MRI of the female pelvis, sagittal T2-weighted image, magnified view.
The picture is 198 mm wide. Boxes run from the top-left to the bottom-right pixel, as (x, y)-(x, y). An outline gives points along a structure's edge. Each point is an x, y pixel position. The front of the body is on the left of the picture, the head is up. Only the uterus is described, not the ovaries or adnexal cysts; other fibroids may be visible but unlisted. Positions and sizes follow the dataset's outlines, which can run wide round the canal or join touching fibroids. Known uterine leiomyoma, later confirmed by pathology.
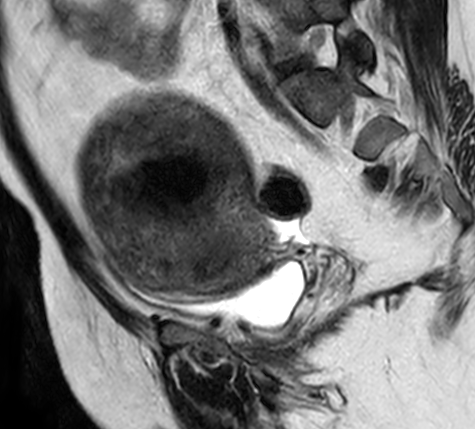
Level: through the lateral part of the uterus. A myoma measures 46 x 29 mm. This slice cuts it off-center. It is hypointense to the myometrium on T2.
The whole uterus is seen at box (77, 92)-(269, 296).
The myoma lies at box (114, 156)-(221, 219).